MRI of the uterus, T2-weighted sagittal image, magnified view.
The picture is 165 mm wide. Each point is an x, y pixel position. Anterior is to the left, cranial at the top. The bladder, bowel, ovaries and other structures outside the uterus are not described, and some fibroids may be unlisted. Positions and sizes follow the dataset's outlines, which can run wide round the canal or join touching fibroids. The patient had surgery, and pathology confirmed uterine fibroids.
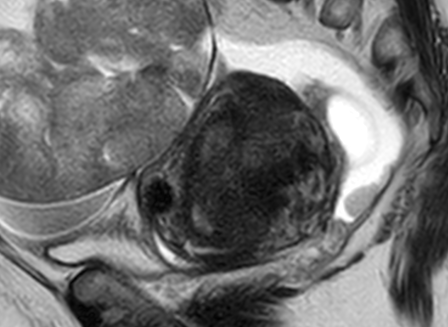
The plane lies through the body of the uterus and its endometrium. This slice shows at least two leiomyomas. Leiomyoma 1: 4.5 x 4.2 cm, heterogeneous T2 signal. Leiomyoma 2: 1.4 x 1.1 cm, intramural, in the anterior body, T2 hypointense to the myometrium.
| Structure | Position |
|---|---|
| myometrium | (243, 101) |
| endometrium (part 1) | (215, 136) |
| endometrium (part 2) | (200, 220) |
| leiomyoma 1 | (292, 167) |
| leiomyoma 2 | (159, 195) |